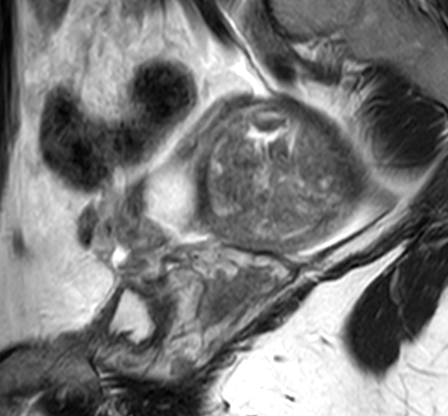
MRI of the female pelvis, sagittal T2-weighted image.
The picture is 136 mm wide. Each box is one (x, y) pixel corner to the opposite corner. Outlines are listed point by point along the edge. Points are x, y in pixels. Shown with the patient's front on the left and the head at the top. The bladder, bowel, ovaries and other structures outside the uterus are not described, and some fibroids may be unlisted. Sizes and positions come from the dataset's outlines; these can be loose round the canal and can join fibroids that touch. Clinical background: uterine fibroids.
The slice passes through the lateral part of the uterus. A myoma measures 42 x 41 mm. It is about isointense to the myometrium on T2.
[{"name": "whole uterus (part 1)", "at": "box (171, 91) to (364, 252)"}, {"name": "whole uterus (part 2)", "at": "box (196, 265) to (271, 325)"}, {"name": "myoma", "at": "box (208, 109) to (341, 237)"}]